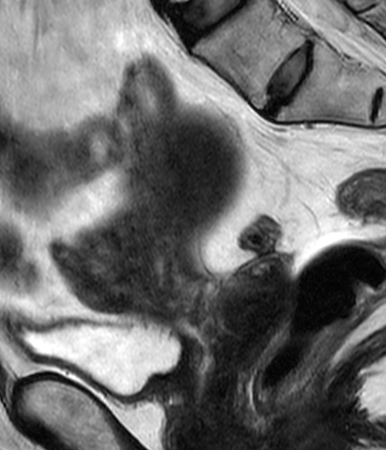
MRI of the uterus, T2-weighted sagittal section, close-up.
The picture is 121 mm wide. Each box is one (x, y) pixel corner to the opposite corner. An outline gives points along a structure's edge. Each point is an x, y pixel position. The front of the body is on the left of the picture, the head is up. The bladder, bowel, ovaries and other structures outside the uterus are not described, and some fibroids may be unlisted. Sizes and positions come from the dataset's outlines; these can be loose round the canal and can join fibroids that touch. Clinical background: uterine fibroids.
Level: through the lateral part of the uterus, away from the endometrium. There is a 3.8 x 3.0 cm myoma. It is hypointense to the myometrium on T2.